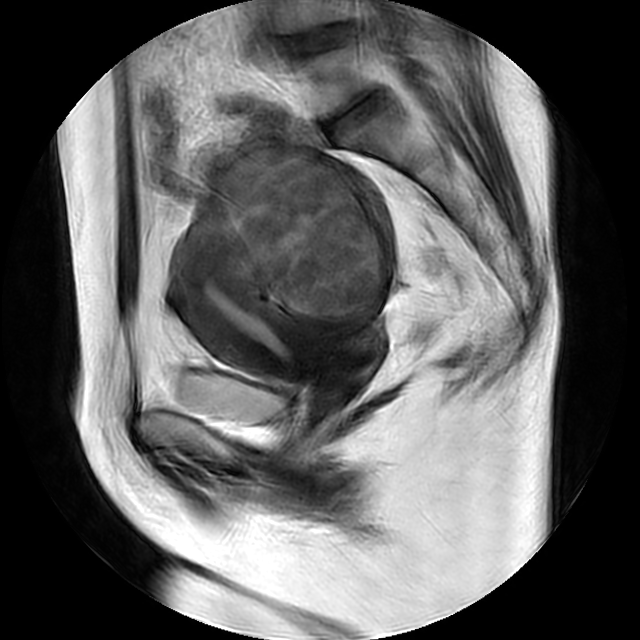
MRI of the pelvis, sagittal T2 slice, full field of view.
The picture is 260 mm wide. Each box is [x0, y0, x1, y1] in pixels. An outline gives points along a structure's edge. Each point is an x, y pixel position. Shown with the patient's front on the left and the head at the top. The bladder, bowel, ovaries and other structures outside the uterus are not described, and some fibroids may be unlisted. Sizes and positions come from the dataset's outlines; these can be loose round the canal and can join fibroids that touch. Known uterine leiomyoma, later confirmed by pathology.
Findings: The plane lies through the body of the uterus and its endometrium. This slice shows at least two fibroids. Fibroid 1: 81 x 54 mm, intramural, in the posterior body. Fibroid 2: 9 x 9 mm, intramural/subserosal, at the anterior fundus, T2 hypointense to the myometrium. The distance from fibroid 1 to the endometrium is 10 mm.
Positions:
- Uterus: box [165, 140, 394, 397]
- Endometrium: outline 207,283 219,288 232,303 247,314 265,323 288,349 289,357 271,350 229,321 205,295 205,285
- Fibroid 1: box [222, 150, 379, 316]
- Fibroid 2: box [165, 292, 185, 312]
Impression: Multiple uterine fibroids, the largest 81 x 54 mm in this plane.